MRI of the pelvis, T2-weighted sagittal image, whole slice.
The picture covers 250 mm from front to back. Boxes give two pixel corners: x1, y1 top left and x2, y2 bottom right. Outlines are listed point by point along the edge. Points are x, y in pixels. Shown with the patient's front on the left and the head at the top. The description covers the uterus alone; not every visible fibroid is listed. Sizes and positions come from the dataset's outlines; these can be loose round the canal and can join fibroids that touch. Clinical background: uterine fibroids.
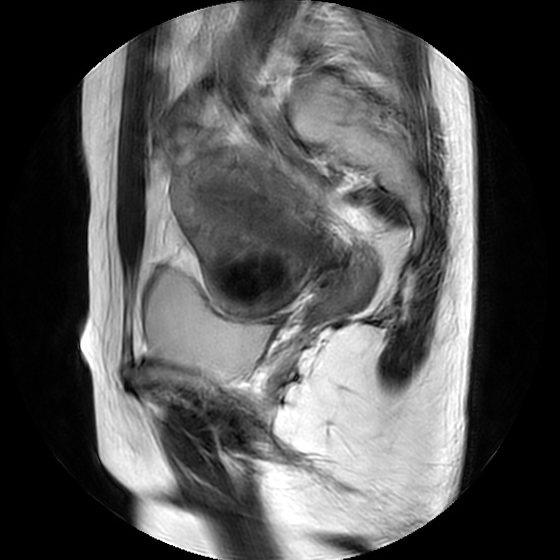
Findings: The slice passes through the lateral part of the uterus, away from the endometrium. A myoma measures 3.1 x 2.1 cm. This slice cuts it off-center. It is T2 hypointense to the myometrium.
Structures:
- Uterus with any fibroids: outline 241,146 266,153 325,204 340,239 378,252 379,283 364,308 314,316 305,309 312,295 308,290 286,306 248,318 228,315 217,304 199,253 173,212 169,186 176,171
- Myoma: outline 261,253 280,258 283,272 281,285 274,290 262,293 255,303 244,303 228,298 216,282 216,276 227,272 236,264 253,255
Impression: Uterine myoma, 3.1 x 2.1 cm in this plane.